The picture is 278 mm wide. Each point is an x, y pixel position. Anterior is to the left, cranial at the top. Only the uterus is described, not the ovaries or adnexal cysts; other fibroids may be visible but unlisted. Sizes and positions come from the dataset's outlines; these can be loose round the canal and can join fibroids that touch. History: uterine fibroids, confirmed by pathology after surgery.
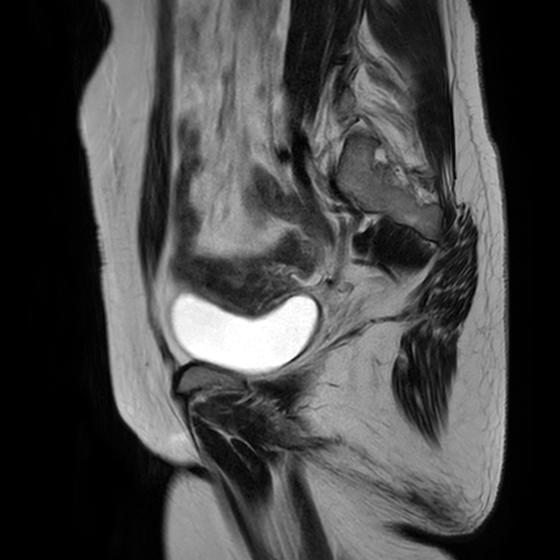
Pelvic MRI, sagittal T2 slice, full field of view.
This image runs through the lateral part of the uterus.
The myometrium is seen at (251, 286).